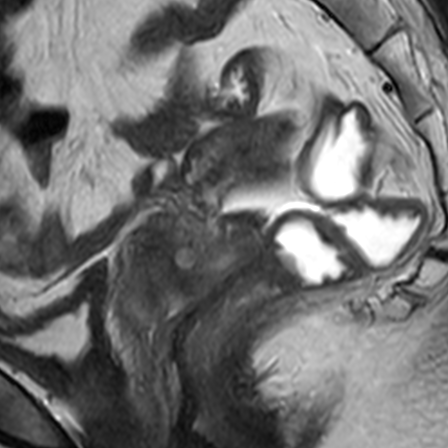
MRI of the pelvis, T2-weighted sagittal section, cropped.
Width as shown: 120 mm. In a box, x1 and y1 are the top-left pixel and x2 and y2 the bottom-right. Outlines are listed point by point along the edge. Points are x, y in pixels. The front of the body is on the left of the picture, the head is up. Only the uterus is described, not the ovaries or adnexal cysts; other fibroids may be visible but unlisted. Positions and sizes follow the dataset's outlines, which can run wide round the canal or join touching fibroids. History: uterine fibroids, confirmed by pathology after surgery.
This image runs through the cervix and its canal but beside the endometrium.
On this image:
- Uterus: outline 284,111 302,134 289,165 262,179 233,183 217,205 223,219 252,214 253,255 224,282 168,309 163,318 143,326 134,322 118,286 121,241 168,206 183,183 183,158 196,140 217,127
- Endocervical canal: outline 154,273 181,298 181,302 176,308 167,309 163,293 154,279